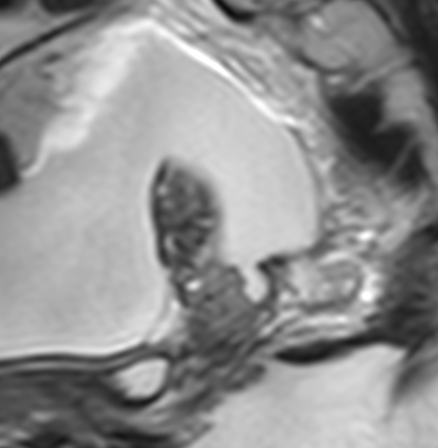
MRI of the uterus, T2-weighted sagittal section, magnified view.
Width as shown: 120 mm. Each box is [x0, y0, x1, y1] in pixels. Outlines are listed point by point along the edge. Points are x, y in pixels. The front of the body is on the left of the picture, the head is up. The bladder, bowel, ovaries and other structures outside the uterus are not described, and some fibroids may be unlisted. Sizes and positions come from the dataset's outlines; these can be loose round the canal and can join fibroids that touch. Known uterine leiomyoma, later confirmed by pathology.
The plane lies through the lateral part of the uterus.
Whole uterus: box [155, 160, 217, 264].